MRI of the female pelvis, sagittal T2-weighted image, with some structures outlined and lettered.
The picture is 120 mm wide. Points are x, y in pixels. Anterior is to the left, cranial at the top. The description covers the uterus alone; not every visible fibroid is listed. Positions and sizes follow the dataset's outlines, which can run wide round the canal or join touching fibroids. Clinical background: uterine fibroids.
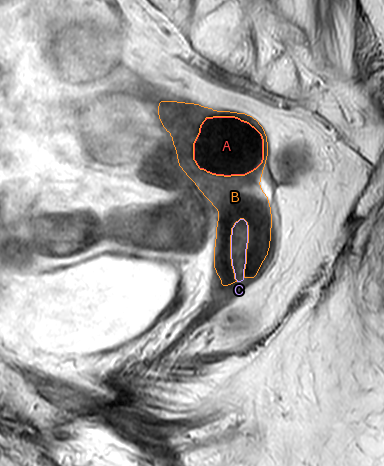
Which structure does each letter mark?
A: leiomyoma
B: myometrium and cervical stroma
C: endocervical canal
This image runs through the cervix and its canal but beside the endometrium. There is a 2.2 x 2.0 cm leiomyoma at (227, 146). It is T2 hypointense to the myometrium.